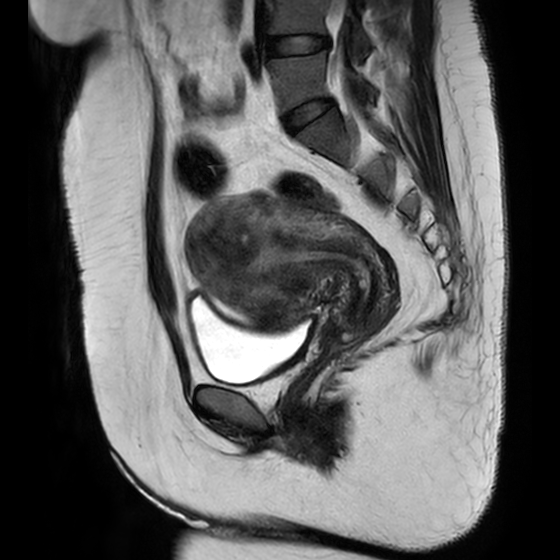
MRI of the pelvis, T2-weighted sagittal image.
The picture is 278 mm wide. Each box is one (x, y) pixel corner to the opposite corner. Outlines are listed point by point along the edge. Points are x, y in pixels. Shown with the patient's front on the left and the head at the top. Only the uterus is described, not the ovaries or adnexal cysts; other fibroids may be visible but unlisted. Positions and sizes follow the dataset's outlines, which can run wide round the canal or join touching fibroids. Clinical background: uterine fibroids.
The plane lies through the body of the uterus and its endometrium. At least five fibroids are seen. Fibroid 1: 3.1 x 2.7 cm, submucosal, at the posterior fundus, T2 hypointense to the myometrium. Fibroid 2: 2.8 x 1.5 cm, in the anterior uterine body. Fibroid 3: 1.6 x 1.0 cm, intramural, in the anterior uterine body, T2 hypointense to the myometrium. Fibroid 4: 1.7 x 0.9 cm, intramural/subserosal, high in the posterior body, near the fundus, T2 isointense to the myometrium. Fibroid 5: 1.3 x 0.8 cm, submucosal, in the posterior body, T2 hypointense to the myometrium. A 7 mm nabothian cyst is seen.
The uterus occupies outline 249,192 347,217 370,234 391,260 398,289 394,305 374,329 343,342 346,330 332,315 340,285 337,272 312,310 285,329 254,326 247,314 212,294 190,264 188,226 210,201.
The endometrial and endocervical canal occupies outline 265,246 271,248 278,246 280,249 300,248 339,252 350,257 359,256 363,258 370,269 370,295 362,313 357,315 365,291 346,265 333,260 283,262 265,271 253,272 248,267 260,253 260,248.
Fibroid 1 lies at outline 223,213 247,226 258,242 259,253 235,274 227,275 224,262 203,239 212,233 218,215.
Fibroid 2 occupies outline 281,301 298,304 303,310 300,319 293,327 271,330 254,326 248,314 251,307 266,307.
Fibroid 3 occupies outline 297,276 307,278 311,281 314,286 310,293 297,295 284,289 282,285 283,281.
Fibroid 4 occupies outline 249,194 271,196 277,201 279,208 273,214 265,213 262,208 258,207 252,201.
Fibroid 5 is seen at box (272, 231) to (296, 248).
The nabothian cyst occupies box (342, 332) to (352, 342).